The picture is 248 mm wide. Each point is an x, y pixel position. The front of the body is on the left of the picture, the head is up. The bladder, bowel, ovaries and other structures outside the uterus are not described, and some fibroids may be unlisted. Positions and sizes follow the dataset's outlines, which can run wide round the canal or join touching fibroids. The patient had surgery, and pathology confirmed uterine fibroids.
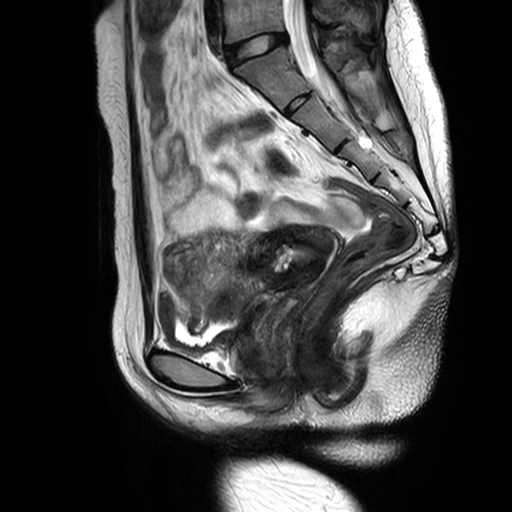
Pelvic MRI, T2-weighted sagittal section, full field of view.
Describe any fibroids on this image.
A fibroid at (223, 300) measures 8 x 7 mm. This slice cuts it off-center.
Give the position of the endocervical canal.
(302, 255).
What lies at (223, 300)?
Fibroid.
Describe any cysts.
There are nabothian cysts, up to 1.0 cm.
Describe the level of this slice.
Level: through the cervix and its canal but beside the endometrium.